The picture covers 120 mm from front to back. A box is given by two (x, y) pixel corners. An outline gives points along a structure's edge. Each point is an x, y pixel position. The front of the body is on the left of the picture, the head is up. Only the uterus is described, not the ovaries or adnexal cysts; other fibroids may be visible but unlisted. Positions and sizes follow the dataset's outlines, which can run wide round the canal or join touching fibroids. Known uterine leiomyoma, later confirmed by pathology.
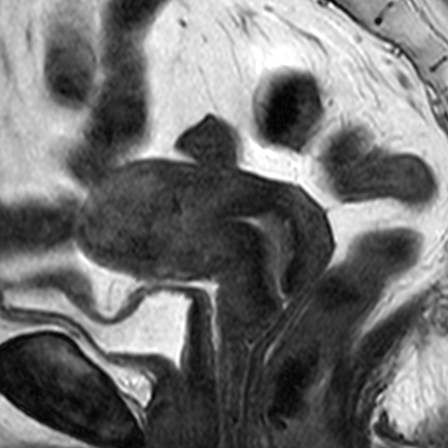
MRI of the uterus, T2-weighted sagittal section.
Findings: The slice passes through the cervix and its canal but beside the endometrium. There is a 5 x 2 mm intramural leiomyoma at (177, 208). There is a nabothian cyst of 2 mm.
Impression: Intramural uterine leiomyoma, 5 x 2 mm in this plane.